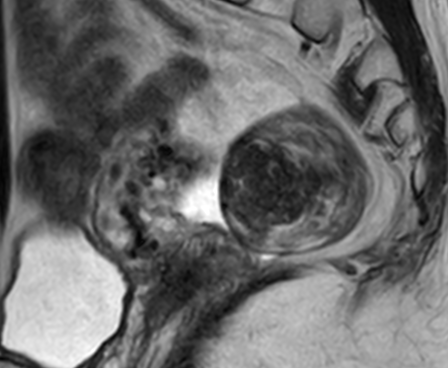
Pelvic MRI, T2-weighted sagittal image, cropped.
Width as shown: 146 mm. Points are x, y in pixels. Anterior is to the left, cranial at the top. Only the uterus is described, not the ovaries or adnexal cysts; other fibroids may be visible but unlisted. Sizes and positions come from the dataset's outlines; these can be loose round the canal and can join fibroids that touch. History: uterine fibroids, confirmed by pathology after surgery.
The plane lies through a fibroid, away from the endometrium. A myoma measures 52 x 49 mm. It has heterogeneous T2 signal.